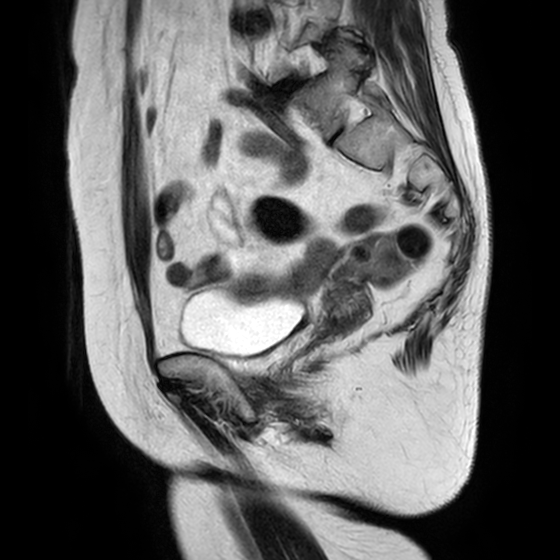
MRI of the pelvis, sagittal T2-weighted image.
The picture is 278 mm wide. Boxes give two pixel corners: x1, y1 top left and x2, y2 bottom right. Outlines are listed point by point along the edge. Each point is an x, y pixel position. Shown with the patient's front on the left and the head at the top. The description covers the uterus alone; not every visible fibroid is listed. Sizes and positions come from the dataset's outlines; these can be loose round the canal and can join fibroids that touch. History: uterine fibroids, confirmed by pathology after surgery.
Level: through the myometrium beside the endometrial canal. At least three fibroids are seen. Fibroid 1 at (414, 241): 20 x 17 mm, T2 hypointense to the myometrium. Fibroid 2 at (360, 253): 12 x 9 mm, intramural, T2 hypointense to the myometrium. Fibroid 3 at (382, 280): 8 x 4 mm.